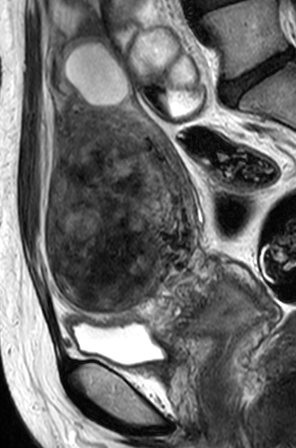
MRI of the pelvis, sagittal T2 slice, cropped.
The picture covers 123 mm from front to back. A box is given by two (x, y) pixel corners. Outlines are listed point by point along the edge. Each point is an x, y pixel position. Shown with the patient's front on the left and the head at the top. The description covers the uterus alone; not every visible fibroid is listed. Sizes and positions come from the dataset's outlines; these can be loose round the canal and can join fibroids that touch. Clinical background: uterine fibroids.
Level: through the lateral part of the uterus. There is a 7.6 x 5.3 cm intramural/subserosal fibroid. It bulges the serosal contour.
The uterus with any fibroids lies at outline (80, 108) (134, 114) (165, 139) (185, 175) (200, 231) (192, 252) (154, 295) (118, 311) (84, 309) (70, 302) (58, 288) (47, 258) (59, 114).
Fibroid: outline (108, 132) (125, 132) (150, 157) (162, 213) (163, 260) (150, 289) (132, 303) (90, 310) (66, 298) (51, 270) (46, 222) (52, 173) (86, 142).